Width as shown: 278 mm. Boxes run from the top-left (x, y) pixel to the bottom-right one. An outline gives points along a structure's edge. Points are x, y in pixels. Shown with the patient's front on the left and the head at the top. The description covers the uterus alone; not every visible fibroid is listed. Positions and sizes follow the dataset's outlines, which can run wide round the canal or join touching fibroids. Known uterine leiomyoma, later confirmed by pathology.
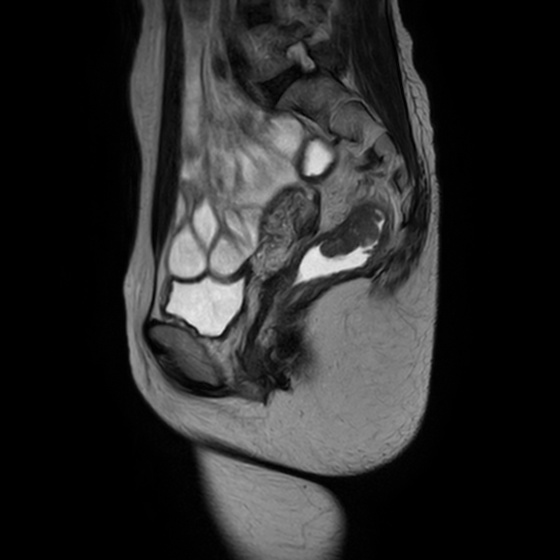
MRI of the female pelvis, T2-weighted sagittal section, full field of view.
The plane lies through the lateral part of the uterus, away from the endometrium.
The uterus occupies outline 295,183 308,184 318,192 320,221 317,232 288,245 261,244 258,233 265,204 285,185.